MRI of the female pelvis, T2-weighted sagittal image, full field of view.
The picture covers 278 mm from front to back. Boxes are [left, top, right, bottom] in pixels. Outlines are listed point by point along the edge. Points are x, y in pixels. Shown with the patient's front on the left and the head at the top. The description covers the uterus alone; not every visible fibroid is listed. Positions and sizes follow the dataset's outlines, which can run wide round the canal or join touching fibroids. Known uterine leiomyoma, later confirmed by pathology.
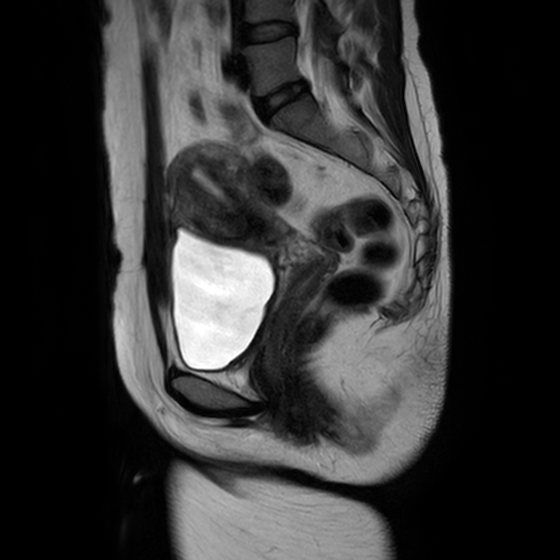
The plane lies through the body of the uterus and its endometrium. There is a 21 x 15 mm myoma in the anterior body at (226, 223).